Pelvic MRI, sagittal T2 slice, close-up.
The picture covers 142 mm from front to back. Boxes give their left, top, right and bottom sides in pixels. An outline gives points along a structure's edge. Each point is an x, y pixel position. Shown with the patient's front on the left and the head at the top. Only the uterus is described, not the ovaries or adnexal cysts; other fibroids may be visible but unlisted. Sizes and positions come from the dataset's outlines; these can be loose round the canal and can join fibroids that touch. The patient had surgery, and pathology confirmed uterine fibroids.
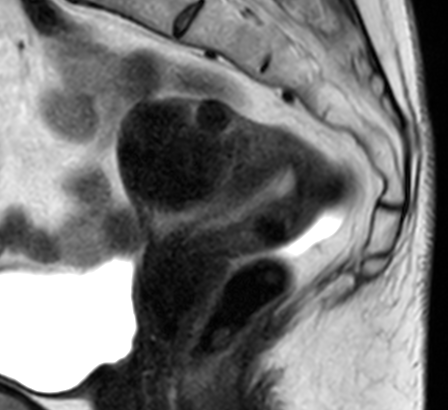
The slice passes through the endometrial canal. Three leiomyomas are recorded on this image. Leiomyoma 1: 41 x 36 mm, in the anterior isthmus. Leiomyoma 2: 13 x 11 mm, intramural/subserosal, in the posterior body. Leiomyoma 3: 10 x 9 mm, high in the posterior body, near the fundus. All are T2 hypointense to the myometrium.
The uterus with any fibroids is seen at outline (185, 102) (216, 102) (248, 122) (298, 133) (338, 166) (345, 188) (288, 241) (230, 254) (166, 335) (151, 312) (147, 234) (133, 193) (121, 182) (118, 146) (132, 108).
The endometrial canal is seen at outline (290, 165) (295, 174) (295, 183) (290, 191) (255, 205) (232, 223) (204, 227) (183, 243) (185, 238) (199, 224) (230, 213) (259, 191) (277, 172).
Leiomyoma 1 is seen at outline (202, 102) (216, 102) (229, 115) (215, 136) (219, 157) (208, 191) (179, 204) (157, 204) (122, 185) (118, 146) (127, 113) (141, 104) (182, 104) (188, 108) (190, 124) (198, 129) (196, 113).
Leiomyoma 2 lies at outline (262, 213) (276, 213) (287, 219) (288, 241) (279, 246) (266, 246) (255, 238) (255, 219).
Leiomyoma 3 occupies box left=316, top=175, right=342, bottom=203.